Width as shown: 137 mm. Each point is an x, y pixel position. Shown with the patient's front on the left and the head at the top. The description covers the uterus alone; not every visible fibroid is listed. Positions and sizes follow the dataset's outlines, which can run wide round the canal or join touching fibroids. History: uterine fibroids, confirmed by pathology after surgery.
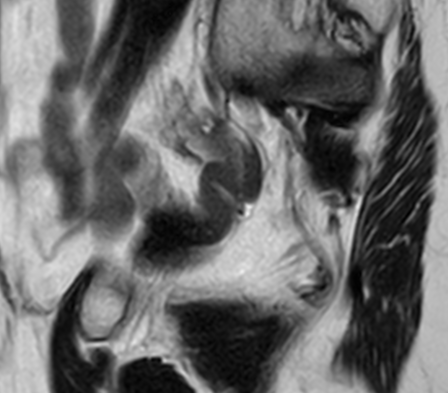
MRI of the female pelvis, T2-weighted sagittal section, magnified view.
The slice passes through a fibroid, away from the endometrium. A myoma measures 14 x 12 mm. It is larger on neighboring slices. It is T2 hypointense to the myometrium.
[{"name": "myoma", "at": "(166, 233)"}]